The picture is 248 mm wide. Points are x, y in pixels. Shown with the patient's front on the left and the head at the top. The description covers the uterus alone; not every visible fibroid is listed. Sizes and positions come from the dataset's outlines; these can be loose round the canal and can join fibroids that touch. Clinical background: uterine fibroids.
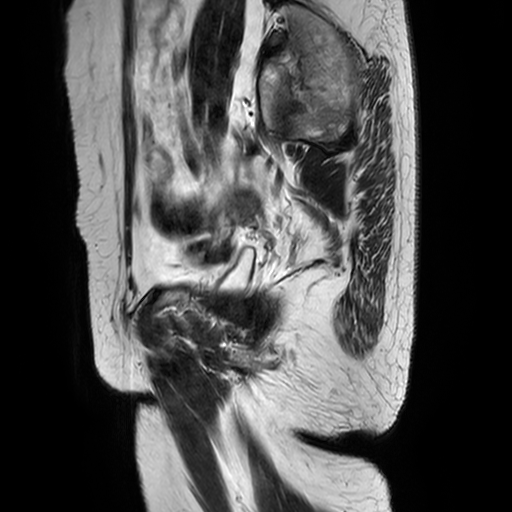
MRI of the female pelvis, sagittal T2-weighted image, whole slice.
The plane lies through the lateral part of the uterus, away from the endometrium.
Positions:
- Myometrium: (212, 252)